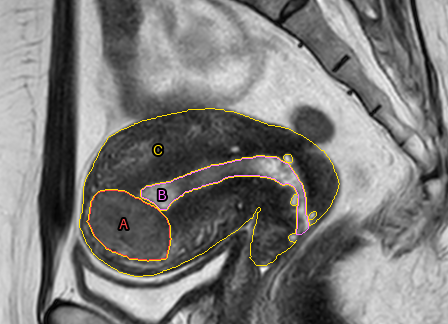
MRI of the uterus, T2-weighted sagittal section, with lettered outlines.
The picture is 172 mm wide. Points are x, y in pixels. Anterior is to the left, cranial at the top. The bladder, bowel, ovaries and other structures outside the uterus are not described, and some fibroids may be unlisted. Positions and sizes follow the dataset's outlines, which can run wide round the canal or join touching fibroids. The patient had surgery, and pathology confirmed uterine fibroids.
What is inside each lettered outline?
A: myoma
B: endometrial and endocervical canal
C: myometrium and cervical stroma
Level: through the endometrial and endocervical canals. Anteverted uterus. There is a 3.6 x 2.5 cm myoma in the anterior fundus. There are nabothian cysts, up to 4 mm.